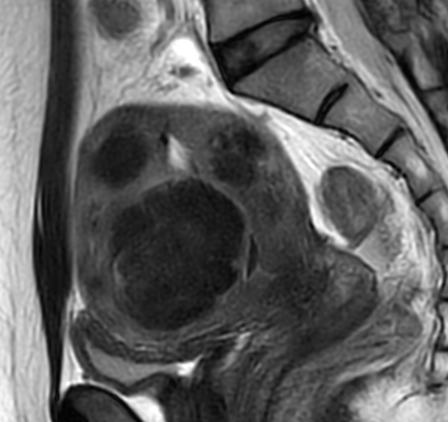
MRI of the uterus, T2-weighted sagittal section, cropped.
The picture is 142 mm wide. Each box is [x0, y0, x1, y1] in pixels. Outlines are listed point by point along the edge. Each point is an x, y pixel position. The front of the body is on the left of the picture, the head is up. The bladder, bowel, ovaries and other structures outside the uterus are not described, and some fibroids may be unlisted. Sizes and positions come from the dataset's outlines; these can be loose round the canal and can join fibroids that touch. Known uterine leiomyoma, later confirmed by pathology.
Level: through the body of the uterus and its endometrium. At least four fibroids are seen. Fibroid 1: 50 x 42 mm, in the anterior uterine body, T2 hypointense to the myometrium. Fibroid 2: 22 x 19 mm, at the anterior fundus, T2 hypointense to the myometrium. Fibroid 3: 21 x 18 mm, intramural, in the posterior body, T2 hypointense to the myometrium. Fibroid 4: 7 x 7 mm, in the anterior body.
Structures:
- Uterus: box [75, 105, 372, 349]
- Endometrial canal: box [168, 136, 187, 170]
- Fibroid 1: box [110, 179, 245, 330]
- Fibroid 2: box [89, 123, 150, 188]
- Fibroid 3: box [209, 126, 269, 185]
- Fibroid 4: box [83, 275, 104, 293]